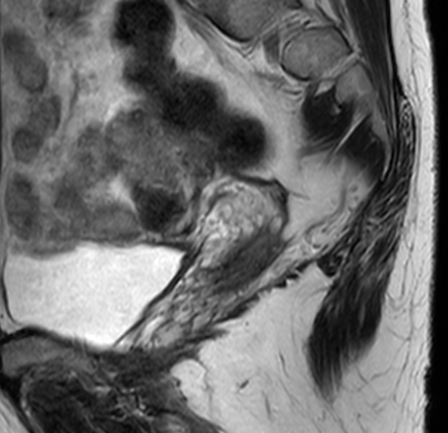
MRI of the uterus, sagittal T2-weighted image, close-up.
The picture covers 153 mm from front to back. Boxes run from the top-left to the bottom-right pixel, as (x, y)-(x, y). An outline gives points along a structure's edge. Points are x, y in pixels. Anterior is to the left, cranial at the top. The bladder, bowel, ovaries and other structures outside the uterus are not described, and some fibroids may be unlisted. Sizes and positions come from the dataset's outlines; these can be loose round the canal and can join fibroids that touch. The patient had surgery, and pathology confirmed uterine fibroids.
The slice passes through the lateral part of the uterus, away from the endometrium. There is a 1.7 x 1.5 cm subserosal leiomyoma at (159, 207). It is mostly exophytic. On T2 it is hypointense relative to the myometrium.